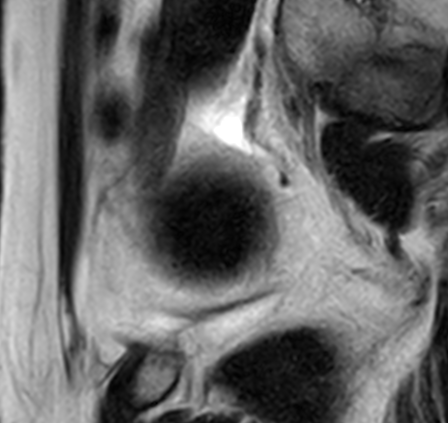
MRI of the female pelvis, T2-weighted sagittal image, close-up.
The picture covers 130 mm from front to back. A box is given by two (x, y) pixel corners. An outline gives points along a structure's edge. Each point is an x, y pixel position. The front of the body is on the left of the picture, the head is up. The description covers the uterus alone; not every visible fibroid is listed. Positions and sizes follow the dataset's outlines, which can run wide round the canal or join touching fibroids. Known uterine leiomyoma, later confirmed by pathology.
Level: through the lateral part of the uterus, away from the endometrium. A 35 x 32 mm leiomyoma is seen. On T2 it is hypointense relative to the myometrium.